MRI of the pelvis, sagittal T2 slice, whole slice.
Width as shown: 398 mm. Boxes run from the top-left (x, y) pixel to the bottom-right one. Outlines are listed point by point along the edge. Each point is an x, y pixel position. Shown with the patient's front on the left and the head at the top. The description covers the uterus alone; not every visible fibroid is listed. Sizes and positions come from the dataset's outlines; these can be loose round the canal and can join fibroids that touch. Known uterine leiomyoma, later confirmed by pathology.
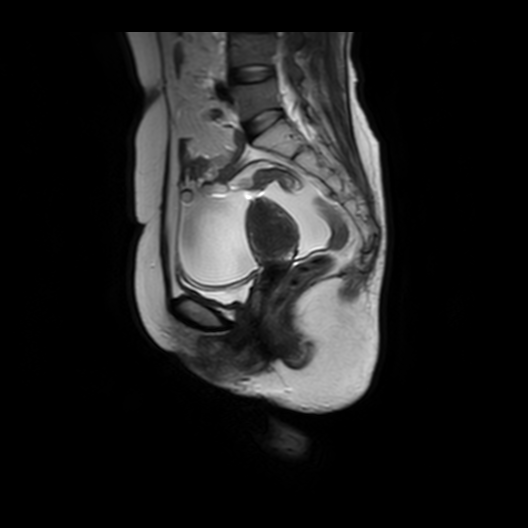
The plane lies through the lateral part of the uterus, away from the endometrium. A 32 x 28 mm intramural leiomyoma is seen.